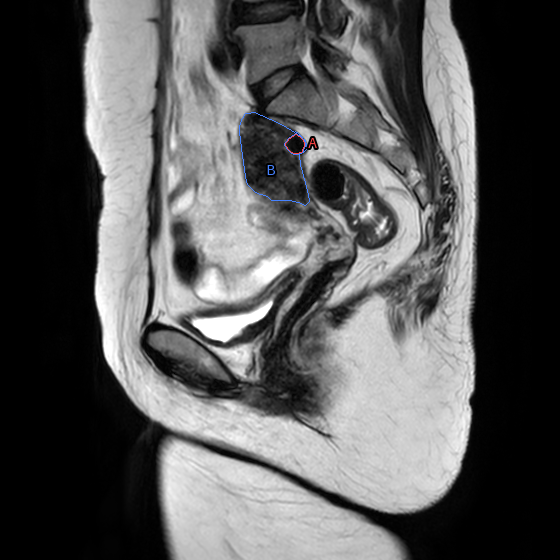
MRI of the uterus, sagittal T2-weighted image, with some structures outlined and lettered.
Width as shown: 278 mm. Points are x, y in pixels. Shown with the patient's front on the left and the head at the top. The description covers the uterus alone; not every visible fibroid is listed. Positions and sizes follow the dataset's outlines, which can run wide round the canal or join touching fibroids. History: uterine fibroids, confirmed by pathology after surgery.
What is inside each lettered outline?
A: fibroid
B: myometrium
This image runs through the lateral part of the uterus. A 10 x 10 mm intramural/subserosal fibroid is seen at (295, 144). It bulges the serosal contour. It is T2 hypointense to the myometrium.